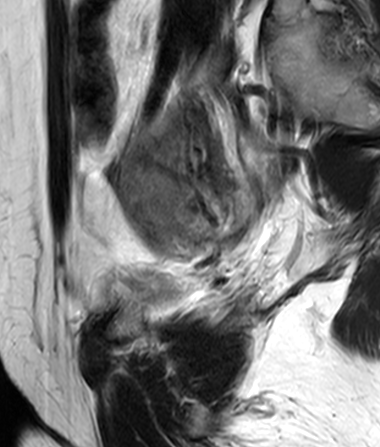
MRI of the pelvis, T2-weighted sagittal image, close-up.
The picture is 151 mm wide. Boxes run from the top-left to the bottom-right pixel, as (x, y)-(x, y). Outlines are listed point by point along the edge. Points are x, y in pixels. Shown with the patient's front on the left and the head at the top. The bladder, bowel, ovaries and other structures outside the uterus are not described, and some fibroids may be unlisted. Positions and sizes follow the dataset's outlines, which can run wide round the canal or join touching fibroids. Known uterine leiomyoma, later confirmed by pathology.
The plane lies through the lateral part of the uterus.
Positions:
- Whole uterus: outline (185, 88) (203, 94) (215, 110) (247, 215) (241, 235) (221, 253) (166, 258) (150, 252) (126, 220) (119, 175) (136, 143)